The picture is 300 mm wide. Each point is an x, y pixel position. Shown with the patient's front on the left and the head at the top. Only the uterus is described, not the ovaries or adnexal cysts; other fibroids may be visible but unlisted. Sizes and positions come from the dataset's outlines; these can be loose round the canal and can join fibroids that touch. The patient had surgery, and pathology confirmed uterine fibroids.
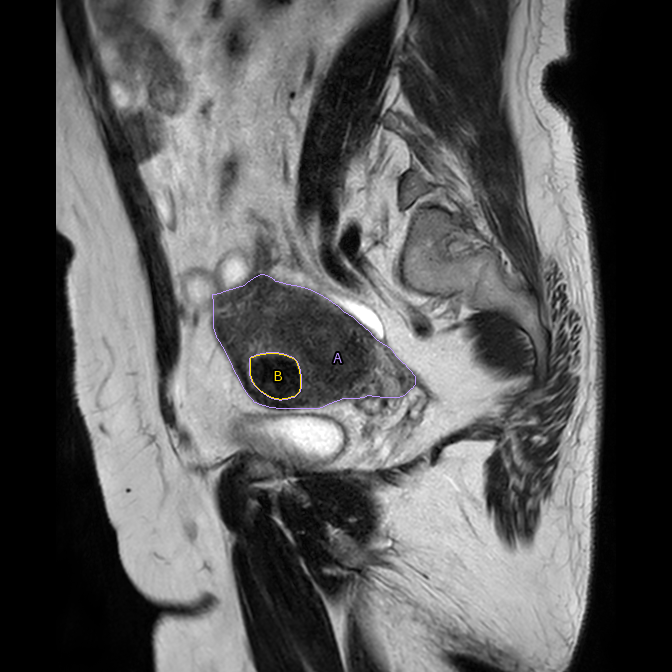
MRI of the pelvis, T2-weighted sagittal section, with some structures outlined and lettered.
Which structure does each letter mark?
A: myometrium
B: leiomyoma
The slice passes through the lateral part of the uterus, away from the endometrium. A 27 x 21 mm intramural leiomyoma is seen at (278, 376). It is T2 hypointense to the myometrium.